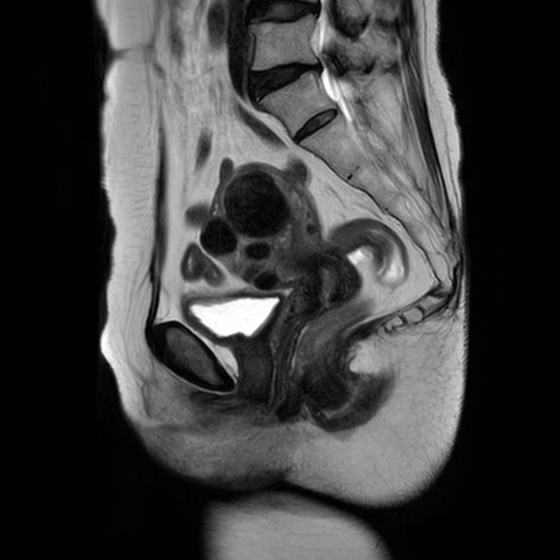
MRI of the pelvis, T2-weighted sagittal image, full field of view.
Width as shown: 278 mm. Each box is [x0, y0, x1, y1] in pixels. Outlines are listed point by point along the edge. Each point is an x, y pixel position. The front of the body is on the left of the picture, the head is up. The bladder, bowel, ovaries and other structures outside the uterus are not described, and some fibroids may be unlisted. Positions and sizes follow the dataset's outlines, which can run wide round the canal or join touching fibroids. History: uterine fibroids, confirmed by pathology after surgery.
This image runs through the endocervical canal, with the endometrium out of plane. This slice shows at least five fibroids. Fibroid 1 at (254, 205): 3.5 x 3.2 cm, intramural, T2 hypointense to the myometrium. Fibroid 2 at (218, 239): 1.9 x 1.6 cm, intramural/subserosal, T2 hypointense to the myometrium. Fibroid 3 at (265, 280): 1.9 x 1.3 cm, intramural/subserosal, T2 hypointense to the myometrium. Fibroid 4 at (259, 250): 1.3 x 1.0 cm, T2 hypointense to the myometrium. Fibroid 5 at (311, 228): 6 x 5 mm, intramural.